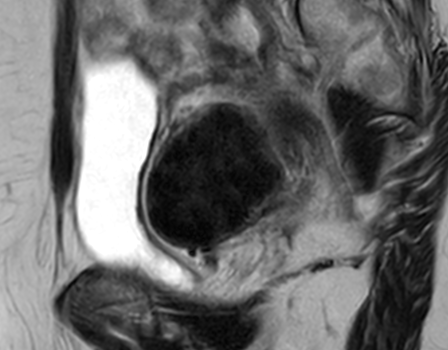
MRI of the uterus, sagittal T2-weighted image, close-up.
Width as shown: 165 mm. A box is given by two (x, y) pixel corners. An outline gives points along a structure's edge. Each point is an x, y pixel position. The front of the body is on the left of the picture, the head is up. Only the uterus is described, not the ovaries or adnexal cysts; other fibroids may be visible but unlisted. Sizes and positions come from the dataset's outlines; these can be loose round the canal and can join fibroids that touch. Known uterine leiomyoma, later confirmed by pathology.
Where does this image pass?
The slice passes through the lateral part of the uterus, away from the endometrium.
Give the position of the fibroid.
Box (146, 109)-(284, 268).
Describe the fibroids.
A 6.0 x 5.0 cm intramural fibroid is seen. It lies within the myometrium and reaches the serosal surface. It is hypointense to the myometrium on T2.